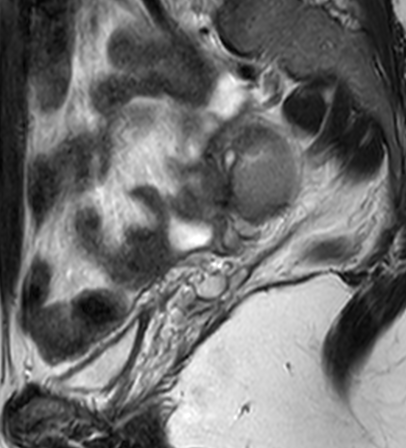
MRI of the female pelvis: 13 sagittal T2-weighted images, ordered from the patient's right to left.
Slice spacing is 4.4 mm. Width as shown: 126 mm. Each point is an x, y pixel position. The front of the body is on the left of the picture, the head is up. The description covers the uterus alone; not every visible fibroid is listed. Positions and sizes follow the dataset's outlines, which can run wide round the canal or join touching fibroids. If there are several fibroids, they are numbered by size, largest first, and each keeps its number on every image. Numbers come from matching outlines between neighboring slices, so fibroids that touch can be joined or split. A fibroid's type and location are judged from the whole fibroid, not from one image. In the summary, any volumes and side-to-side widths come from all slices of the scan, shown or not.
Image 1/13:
The plane lies through a fibroid, away from the endometrium. One fibroid is recorded on this image. Fibroid 1 at (260, 184): 3.1 x 2.1 cm.
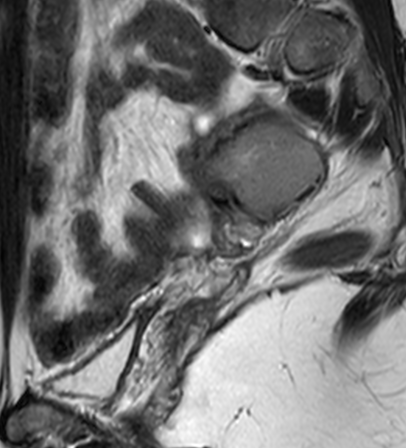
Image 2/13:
The slice passes through fibroid tissue at the edge of the uterus. At least one fibroid is seen. Fibroid 1 at (267, 165): 3.8 x 3.2 cm.
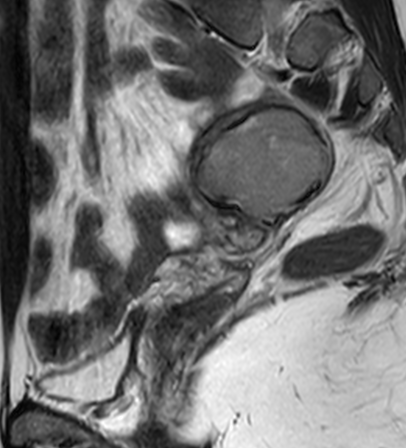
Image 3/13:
This image runs through a fibroid, away from the endometrium. One fibroid is recorded on this image. Fibroid 1 at (267, 165): 4.2 x 3.5 cm.
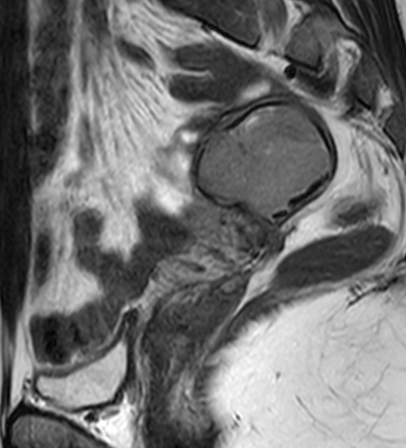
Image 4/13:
Level: through fibroid tissue at the edge of the uterus. At least one fibroid is seen. Fibroid 1 at (265, 159): 4.2 x 3.6 cm.
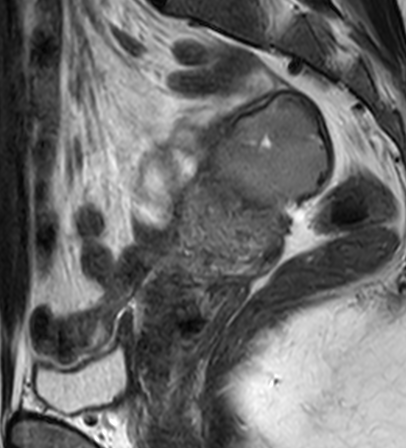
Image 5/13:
The slice passes through the right lateral part of the uterus, away from the endometrium. One fibroid is recorded on this image. Fibroid 1 at (276, 158): 3.8 x 3.4 cm.
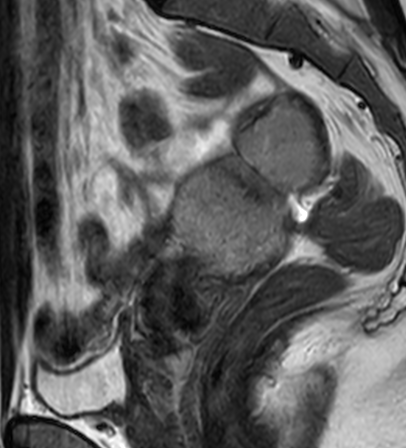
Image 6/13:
Level: through the endocervical canal, with the endometrium out of plane. At least one fibroid is seen. Fibroid 1 at (284, 140): 3.3 x 2.9 cm.
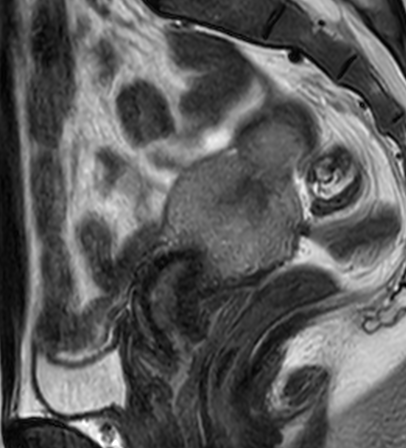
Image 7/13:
Level: through the cervix and its canal but beside the endometrium. One fibroid is recorded on this image. Fibroid 1 at (281, 137): 2.5 x 2.1 cm.
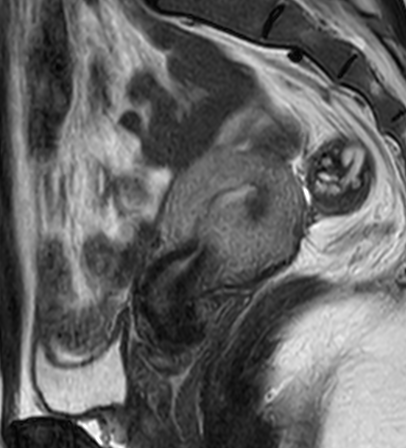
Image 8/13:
The slice passes through the endocervical canal and the edge of the endometrial canal. One fibroid is recorded on this image. Fibroid 1 at (278, 137): 1.8 x 1.6 cm.
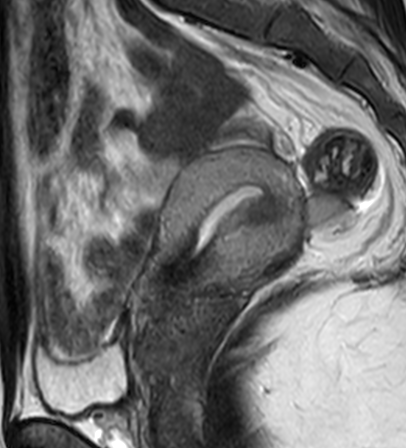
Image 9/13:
Level: through the endometrial canal. The endometrium is about 4 mm thick on this image.
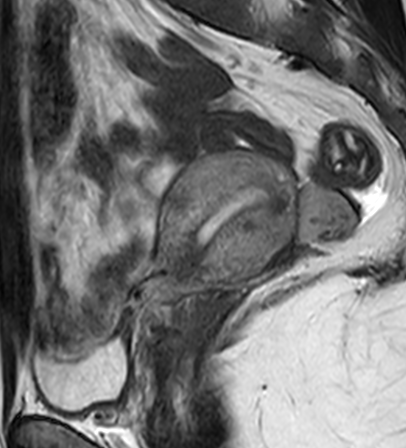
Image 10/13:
The slice passes through the body of the uterus and its endometrium. Two fibroids are recorded on this image. Fibroid 2 at (178, 195): 9 x 8 mm, intramural/subserosal, in the anterior uterine body. Fibroid 3 at (248, 226): 4 x 4 mm, intramural, in the posterior body.
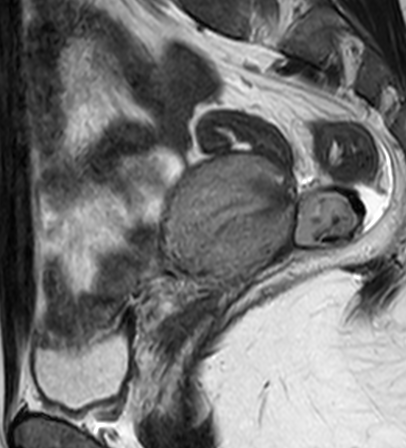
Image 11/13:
The slice passes through the myometrium, at the margin of the endometrial canal.
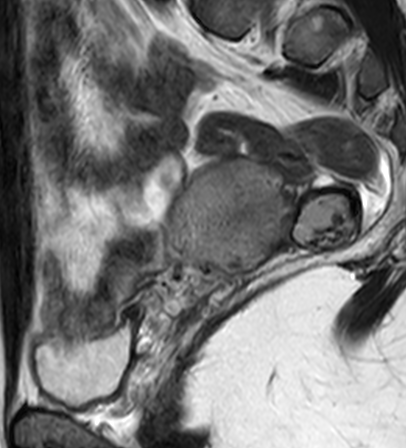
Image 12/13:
The slice passes through the left lateral part of the uterus, away from the endometrium.
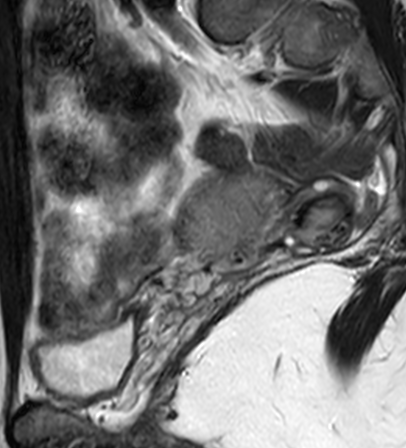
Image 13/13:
Level: through the left lateral part of the uterus.
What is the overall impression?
The uterus is retroverted. At least three fibroids are recorded. Fibroid 1, the largest (image 4): 4.2 x 3.6 x 3.5 cm. Fibroid 2 (image 10): 9 x 8 mm, intramural/subserosal, in the anterior uterine body. Fibroid 3 (image 10): 4 x 4 mm, intramural, in the posterior uterine body. Total fibroid volume is about 25 mL.